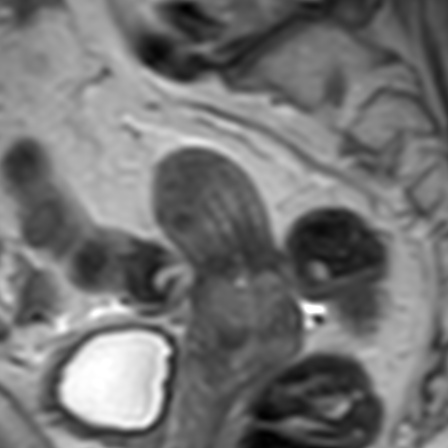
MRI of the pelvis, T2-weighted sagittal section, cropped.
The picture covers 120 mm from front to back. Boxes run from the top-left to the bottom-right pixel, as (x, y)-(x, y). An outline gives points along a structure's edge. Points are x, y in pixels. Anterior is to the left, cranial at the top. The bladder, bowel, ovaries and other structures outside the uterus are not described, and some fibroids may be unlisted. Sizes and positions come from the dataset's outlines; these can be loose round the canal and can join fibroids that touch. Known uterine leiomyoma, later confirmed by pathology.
Findings: The slice passes along the endocervical canal and up the endometrial canal. The uterus is anteverted. In this plane the uterus measures 59 x 34 mm, leiomyomas included. There is a 7 x 6 mm intramural leiomyoma at (178, 221).
Impression: Intramural uterine leiomyoma, 7 x 6 mm in this plane.